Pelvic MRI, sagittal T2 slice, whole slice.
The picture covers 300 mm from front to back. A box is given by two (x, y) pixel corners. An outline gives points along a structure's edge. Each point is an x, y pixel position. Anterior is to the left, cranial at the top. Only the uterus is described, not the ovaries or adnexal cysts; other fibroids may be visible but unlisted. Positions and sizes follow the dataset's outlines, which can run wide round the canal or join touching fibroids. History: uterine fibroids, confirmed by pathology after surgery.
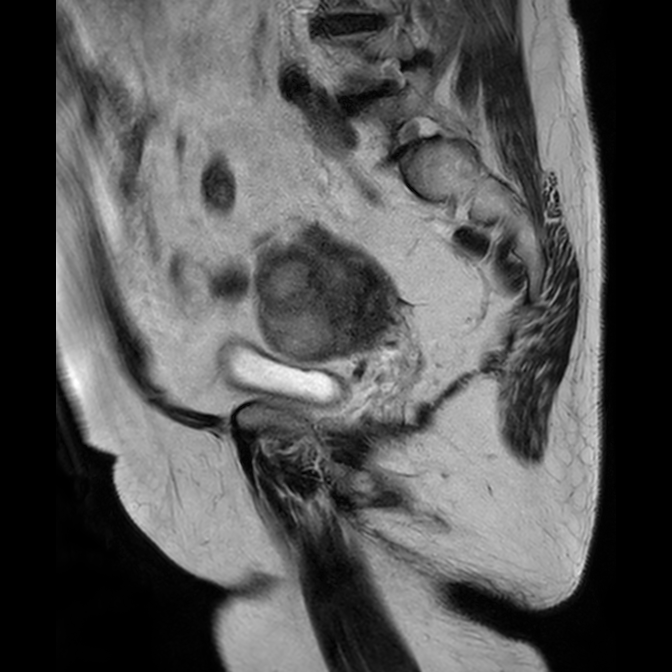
Level: through the lateral part of the uterus, away from the endometrium. An intramural myoma measures 59 x 51 mm. It lies within the myometrium and reaches the serosal surface. It is heterogeneous on T2, with areas of lower and higher signal.